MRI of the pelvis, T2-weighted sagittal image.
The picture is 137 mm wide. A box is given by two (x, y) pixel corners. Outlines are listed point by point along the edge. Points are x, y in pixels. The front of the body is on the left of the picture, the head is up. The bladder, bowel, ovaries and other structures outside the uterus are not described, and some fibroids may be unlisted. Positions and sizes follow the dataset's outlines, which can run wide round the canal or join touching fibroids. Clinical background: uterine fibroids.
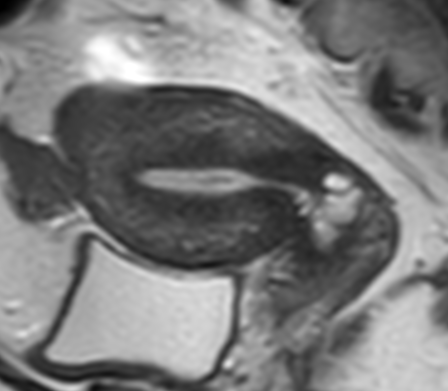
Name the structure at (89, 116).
Myoma.
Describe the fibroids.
A 28 x 20 mm intramural myoma is seen at the posterior fundus at (89, 116). It lies 14 mm from the endometrium. It is about isointense to the myometrium on T2.
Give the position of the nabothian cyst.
Box (323, 172)-(354, 186).
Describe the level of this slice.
This image runs through the body of the uterus and its endometrium.
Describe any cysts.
A 10 mm nabothian cyst is seen.